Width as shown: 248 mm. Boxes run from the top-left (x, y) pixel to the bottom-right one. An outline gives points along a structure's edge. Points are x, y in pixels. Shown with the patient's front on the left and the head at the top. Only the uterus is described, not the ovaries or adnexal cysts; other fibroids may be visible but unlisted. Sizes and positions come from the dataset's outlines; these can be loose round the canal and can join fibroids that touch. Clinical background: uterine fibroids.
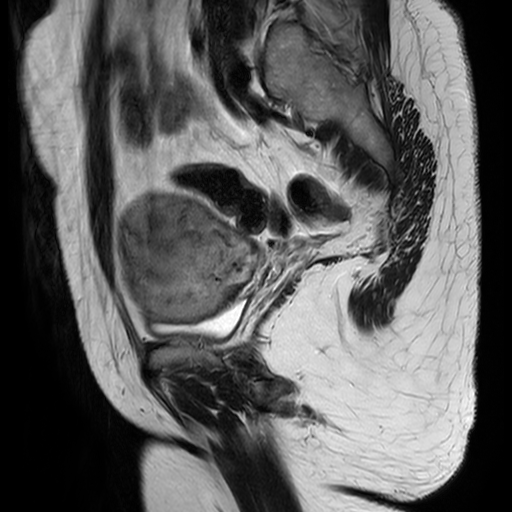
MRI of the female pelvis, sagittal T2-weighted image, full field of view.
This image runs through the lateral part of the uterus.
[{"name": "uterus", "at": "outline 144,192 180,193 200,200 259,251 249,280 203,318 166,321 138,307 127,295 118,219 123,208"}]